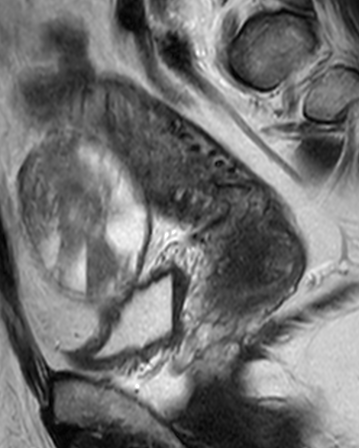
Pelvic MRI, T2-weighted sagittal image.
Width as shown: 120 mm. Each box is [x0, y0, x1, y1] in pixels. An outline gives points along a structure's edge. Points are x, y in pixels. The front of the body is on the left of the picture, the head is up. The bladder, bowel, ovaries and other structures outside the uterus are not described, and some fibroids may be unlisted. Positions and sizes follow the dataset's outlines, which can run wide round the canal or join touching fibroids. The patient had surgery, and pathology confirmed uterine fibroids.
Level: through the lateral part of the uterus, away from the endometrium.
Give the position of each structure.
The uterus with any fibroids occupies outline 120,78 217,141 265,183 296,236 297,262 285,281 238,296 220,296 204,284 209,257 201,243 138,199 110,136 104,84.